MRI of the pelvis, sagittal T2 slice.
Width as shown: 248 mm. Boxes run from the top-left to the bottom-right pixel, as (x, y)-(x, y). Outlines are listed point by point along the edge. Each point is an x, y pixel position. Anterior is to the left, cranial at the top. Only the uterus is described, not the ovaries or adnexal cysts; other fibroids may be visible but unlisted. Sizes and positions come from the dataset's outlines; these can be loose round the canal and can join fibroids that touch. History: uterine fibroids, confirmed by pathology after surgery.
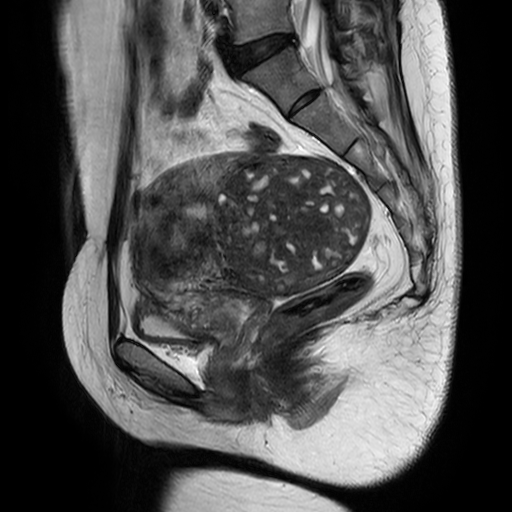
The plane lies through the body of the uterus and its endometrium. At least two myomas are seen. Myoma 1: 78 x 70 mm, subserosal, off the posterior body and fundus, heterogeneous T2 signal. Myoma 2: 7 x 6 mm, intramural, in the anterior uterine body. Myoma 1 is mostly exophytic.
On this image:
- Uterus: box (130, 153)-(368, 342)
- Endometrium: box (187, 204)-(206, 220)
- Myoma 1: box (220, 157)-(368, 295)
- Myoma 2: box (150, 195)-(162, 207)